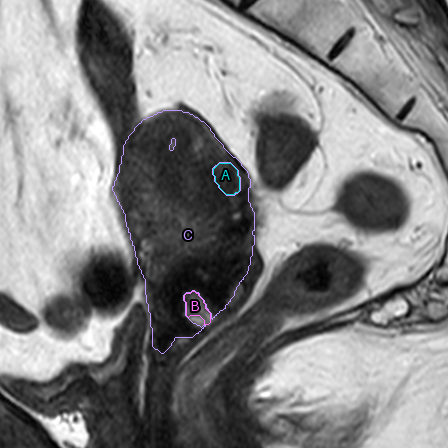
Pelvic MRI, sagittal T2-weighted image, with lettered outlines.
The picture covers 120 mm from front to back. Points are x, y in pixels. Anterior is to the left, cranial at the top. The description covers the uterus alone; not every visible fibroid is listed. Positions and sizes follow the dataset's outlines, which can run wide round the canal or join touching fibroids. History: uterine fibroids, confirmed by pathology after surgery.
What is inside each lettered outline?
A: fibroid
B: endocervical canal
C: myometrium and cervical stroma
This image runs through the endocervical canal and the edge of the endometrial canal. There is a 10 x 7 mm intramural fibroid in the posterior body at (226, 176). A 4 mm nabothian cyst is seen.